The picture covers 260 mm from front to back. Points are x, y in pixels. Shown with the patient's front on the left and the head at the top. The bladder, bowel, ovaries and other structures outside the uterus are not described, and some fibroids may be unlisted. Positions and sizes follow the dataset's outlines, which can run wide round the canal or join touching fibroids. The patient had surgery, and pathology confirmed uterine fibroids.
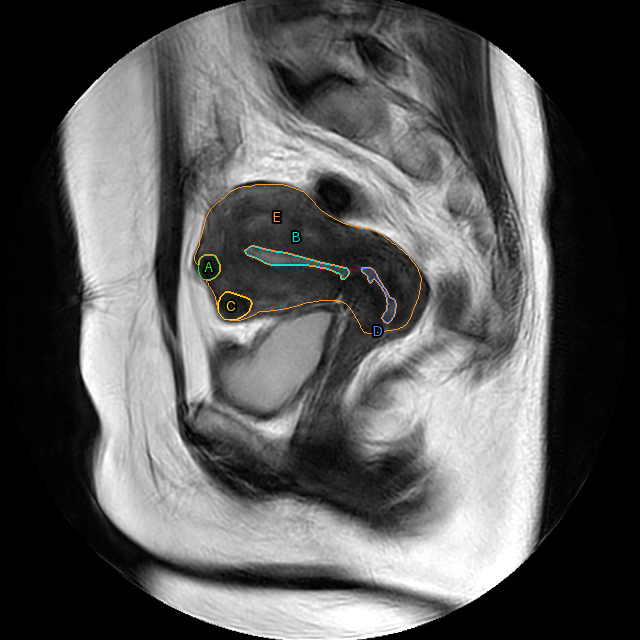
Pelvic MRI, sagittal T2 slice, with some structures outlined and lettered.
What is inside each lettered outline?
A: fibroid 2
B: endometrial canal
C: fibroid 1
D: endocervical canal
E: myometrium and cervical stroma
Level: through the endometrial and endocervical canals. Two fibroids are recorded on this image. Fibroid 1 at (231, 306): 14 x 12 mm, intramural/subserosal, at the anterior fundus. Fibroid 2 at (209, 267): 11 x 10 mm, intramural/subserosal, at the anterior fundus. Both are T2 hypointense to the myometrium. Fibroid 1 lies mostly within the myometrium and has a subserosal part. The endometrium is about 5 mm thick on this image.